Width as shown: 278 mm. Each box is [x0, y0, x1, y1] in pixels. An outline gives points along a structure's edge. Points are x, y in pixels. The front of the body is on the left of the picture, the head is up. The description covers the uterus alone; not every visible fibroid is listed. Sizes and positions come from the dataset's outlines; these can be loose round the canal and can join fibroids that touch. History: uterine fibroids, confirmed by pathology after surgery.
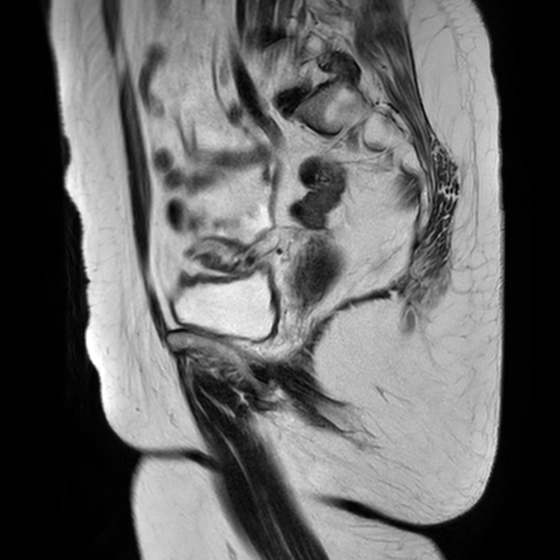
MRI of the pelvis, T2-weighted sagittal image, whole slice.
The plane lies through a fibroid, away from the endometrium. A 23 x 20 mm fibroid is seen at (319, 271). This slice cuts it off-center.